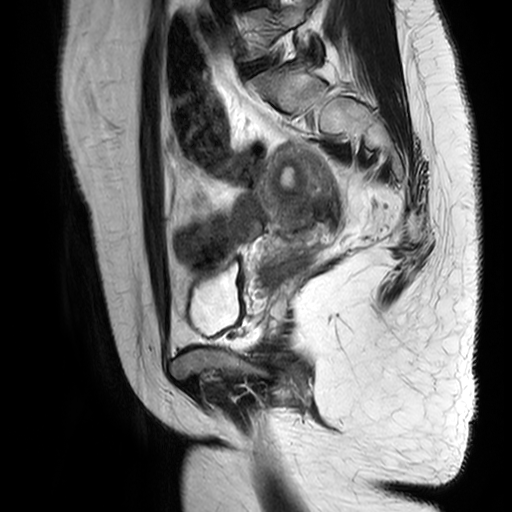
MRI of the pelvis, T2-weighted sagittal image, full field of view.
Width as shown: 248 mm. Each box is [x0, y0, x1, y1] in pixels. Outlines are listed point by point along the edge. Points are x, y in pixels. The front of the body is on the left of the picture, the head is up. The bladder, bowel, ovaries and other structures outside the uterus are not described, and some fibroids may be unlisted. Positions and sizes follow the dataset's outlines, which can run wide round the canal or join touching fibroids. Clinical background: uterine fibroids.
This image runs through the endometrial canal. An intramural fibroid low in the posterior body, near the isthmus measures 1.2 x 1.1 cm. It is hypointense to the myometrium on T2.
The uterus lies at outline 288,141 313,147 325,161 338,193 338,224 330,242 311,261 270,287 259,268 267,218 256,187 271,152.
The endometrium occupies box [280, 166, 294, 188].
The fibroid occupies box [312, 199, 331, 219].